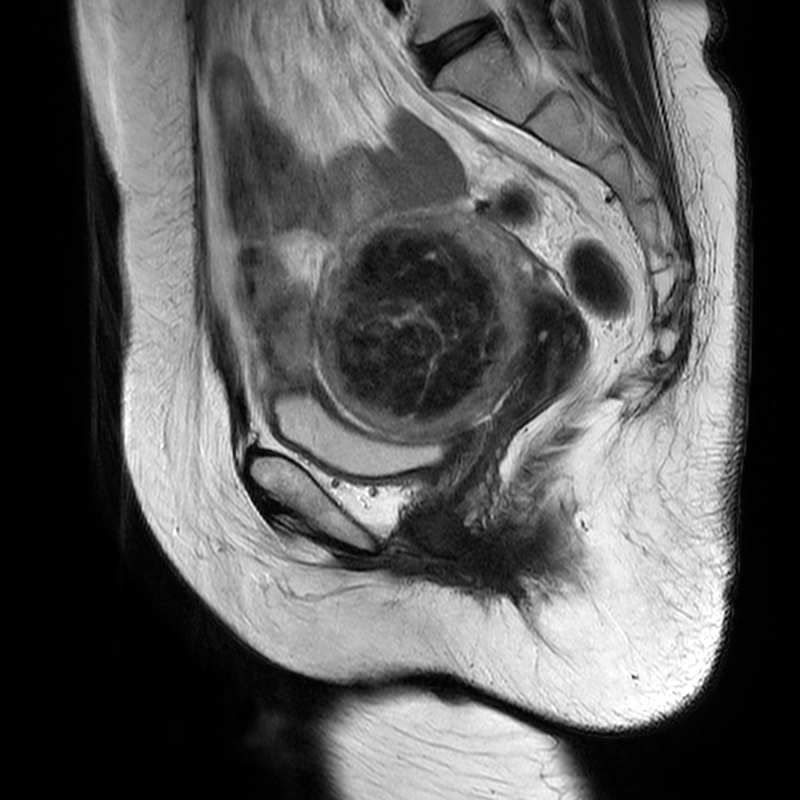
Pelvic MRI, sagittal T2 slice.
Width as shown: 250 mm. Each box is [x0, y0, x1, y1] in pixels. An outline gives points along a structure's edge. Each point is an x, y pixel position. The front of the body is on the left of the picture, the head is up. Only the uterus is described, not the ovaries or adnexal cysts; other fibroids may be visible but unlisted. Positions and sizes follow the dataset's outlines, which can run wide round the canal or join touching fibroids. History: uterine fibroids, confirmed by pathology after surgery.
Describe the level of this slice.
This image runs through the uterine canal.
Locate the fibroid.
Box [334, 227, 506, 421].
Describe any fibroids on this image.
A fibroid measures 62 x 56 mm. It is hypointense to the myometrium on T2.
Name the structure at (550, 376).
Uterine canal.
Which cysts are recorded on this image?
There is a nabothian cyst of 4 mm.
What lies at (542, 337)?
Nabothian cyst.